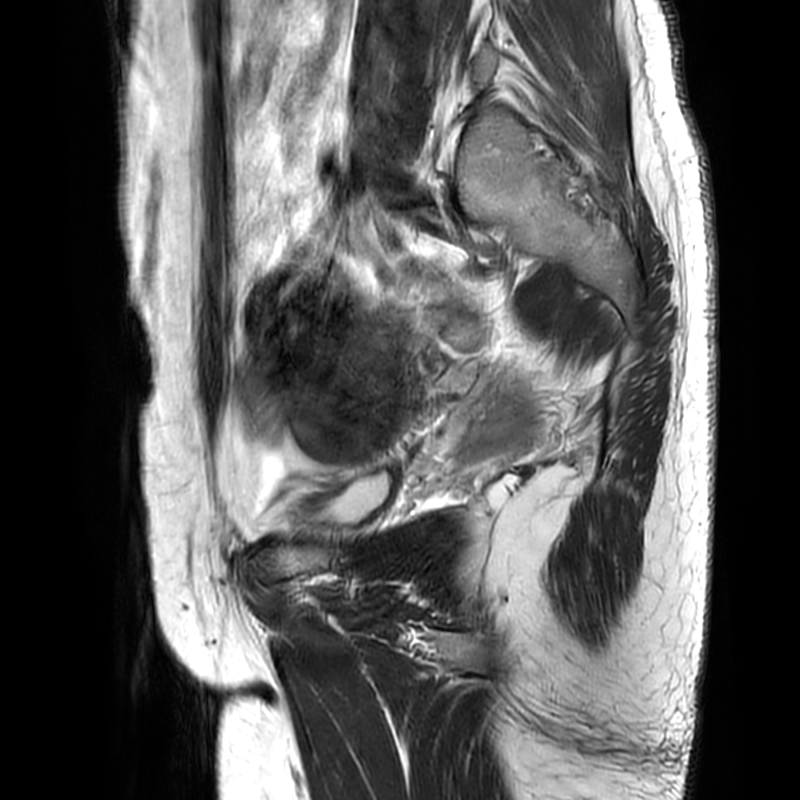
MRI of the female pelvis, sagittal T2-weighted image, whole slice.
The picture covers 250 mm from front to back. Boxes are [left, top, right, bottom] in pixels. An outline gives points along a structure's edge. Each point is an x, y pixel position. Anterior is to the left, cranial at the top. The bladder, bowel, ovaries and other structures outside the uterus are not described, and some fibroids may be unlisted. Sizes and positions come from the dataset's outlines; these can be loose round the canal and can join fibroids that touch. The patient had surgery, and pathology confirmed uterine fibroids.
The slice passes through the lateral part of the uterus, away from the endometrium. A subserosal fibroid measures 6.7 x 4.2 cm. On T2 it is hypointense relative to the myometrium.